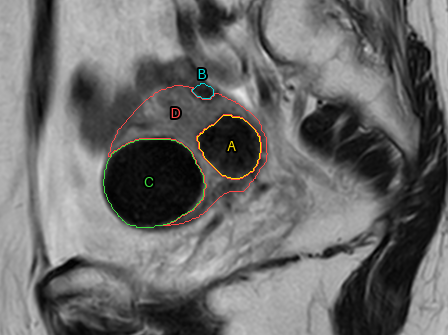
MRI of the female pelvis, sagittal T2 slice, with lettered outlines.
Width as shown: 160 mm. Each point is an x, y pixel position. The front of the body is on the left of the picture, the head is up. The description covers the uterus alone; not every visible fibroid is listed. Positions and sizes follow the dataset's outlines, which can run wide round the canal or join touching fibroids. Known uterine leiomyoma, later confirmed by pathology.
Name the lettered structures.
A: fibroid 2
B: fibroid 3
C: fibroid 1
D: myometrium
The plane lies through the lateral part of the uterus, away from the endometrium. At least three fibroids are seen. Fibroid 1 at (150, 182): 3.7 x 3.4 cm, intramural/subserosal, T2 hypointense to the myometrium. Fibroid 2 at (232, 146): 2.4 x 2.2 cm, intramural, T2 hypointense to the myometrium. Fibroid 3 at (203, 90): 8 x 6 mm, intramural/subserosal. Fibroid 1 lies mostly within the myometrium and has a subserosal part.